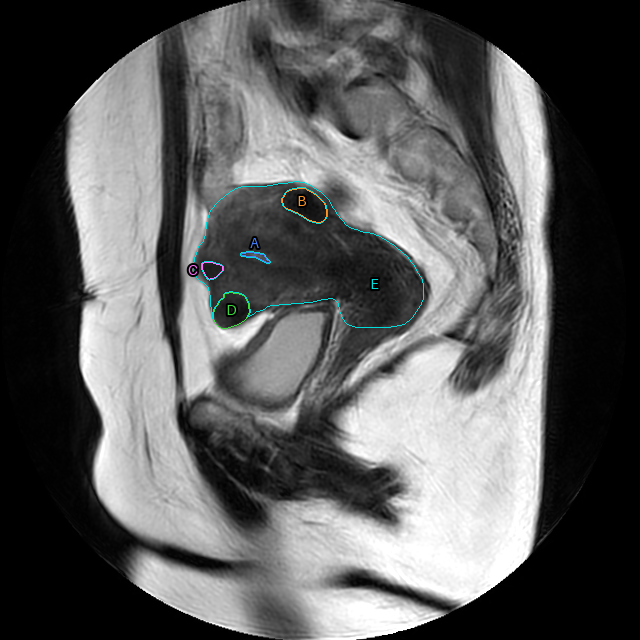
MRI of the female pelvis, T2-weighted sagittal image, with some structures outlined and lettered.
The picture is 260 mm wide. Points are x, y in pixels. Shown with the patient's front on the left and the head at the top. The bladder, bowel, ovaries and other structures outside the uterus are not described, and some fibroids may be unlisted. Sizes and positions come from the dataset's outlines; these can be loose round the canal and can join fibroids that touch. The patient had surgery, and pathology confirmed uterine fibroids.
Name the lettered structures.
A: endometrial canal
B: leiomyoma 1
C: leiomyoma 3
D: leiomyoma 2
E: myometrium
Level: through the myometrium, at the margin of the endometrial canal. This slice shows at least three leiomyomas. Leiomyoma 1 at (302, 201): 20 x 12 mm, intramural, in the posterior body, T2 hypointense to the myometrium. Leiomyoma 2 at (232, 310): 17 x 13 mm, intramural/subserosal, at the anterior fundus, T2 hypointense to the myometrium. Leiomyoma 3 at (211, 270): 9 x 8 mm, intramural, in the anterior fundus.